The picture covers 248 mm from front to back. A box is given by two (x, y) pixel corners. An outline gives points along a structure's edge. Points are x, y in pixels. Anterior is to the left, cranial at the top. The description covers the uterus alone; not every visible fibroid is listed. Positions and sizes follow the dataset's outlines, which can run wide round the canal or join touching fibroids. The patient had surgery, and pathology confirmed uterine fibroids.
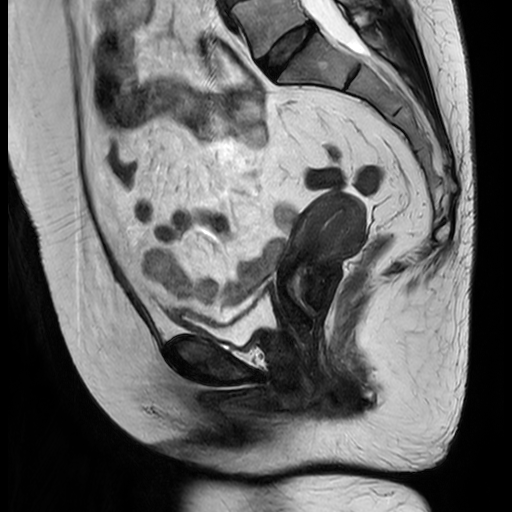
MRI of the uterus, T2-weighted sagittal image, full field of view.
This image runs through the endocervical canal and the edge of the endometrial canal.
Uterus: box (277, 191)-(364, 333).
The endocervical canal occupies outline (301, 266) (309, 269) (301, 276) (306, 285) (305, 300) (316, 313) (314, 319) (295, 301) (288, 288) (289, 279).
The endometrial canal is seen at outline (339, 210) (341, 210) (341, 211) (340, 212) (338, 212) (335, 215) (335, 216) (326, 224) (326, 225) (321, 231) (321, 230) (326, 224) (326, 221).